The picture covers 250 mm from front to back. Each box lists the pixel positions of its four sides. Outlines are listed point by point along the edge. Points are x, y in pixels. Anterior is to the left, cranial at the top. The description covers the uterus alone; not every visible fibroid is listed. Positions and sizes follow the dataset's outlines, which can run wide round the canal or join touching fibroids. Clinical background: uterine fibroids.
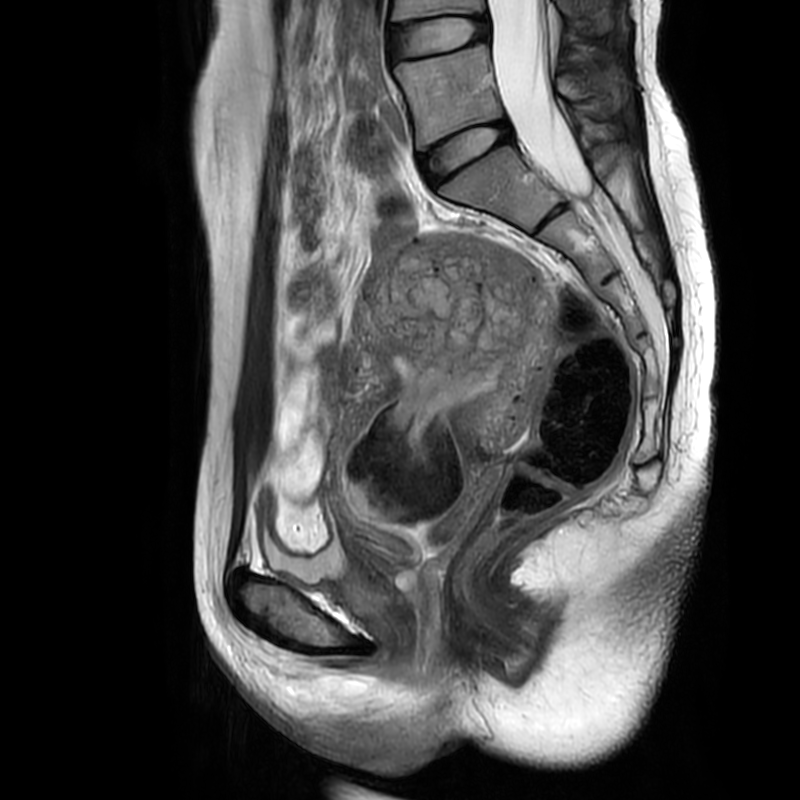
Pelvic MRI, sagittal T2-weighted image, full field of view.
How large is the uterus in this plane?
In this plane the uterus measures 107 x 64 mm, leiomyomas included.
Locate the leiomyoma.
Box left=347, top=246, right=525, bottom=525.
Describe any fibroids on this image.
A 90 x 51 mm leiomyoma is seen. It is heterogeneous on T2, with areas of lower and higher signal.
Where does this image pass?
This image runs along the endocervical canal and up the endometrial canal.